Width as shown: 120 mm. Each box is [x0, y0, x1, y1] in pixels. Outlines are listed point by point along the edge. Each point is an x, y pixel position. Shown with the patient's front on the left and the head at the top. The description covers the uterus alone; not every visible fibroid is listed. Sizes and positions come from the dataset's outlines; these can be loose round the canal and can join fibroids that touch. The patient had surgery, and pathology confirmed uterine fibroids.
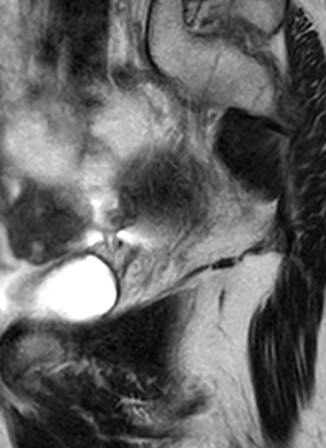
MRI of the pelvis, T2-weighted sagittal image, magnified view.
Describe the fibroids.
A fibroid measures 38 x 34 mm. This slice cuts it off-center. It has heterogeneous T2 signal.
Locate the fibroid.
Box [123, 152, 211, 240].
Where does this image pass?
Level: through fibroid tissue at the edge of the uterus.